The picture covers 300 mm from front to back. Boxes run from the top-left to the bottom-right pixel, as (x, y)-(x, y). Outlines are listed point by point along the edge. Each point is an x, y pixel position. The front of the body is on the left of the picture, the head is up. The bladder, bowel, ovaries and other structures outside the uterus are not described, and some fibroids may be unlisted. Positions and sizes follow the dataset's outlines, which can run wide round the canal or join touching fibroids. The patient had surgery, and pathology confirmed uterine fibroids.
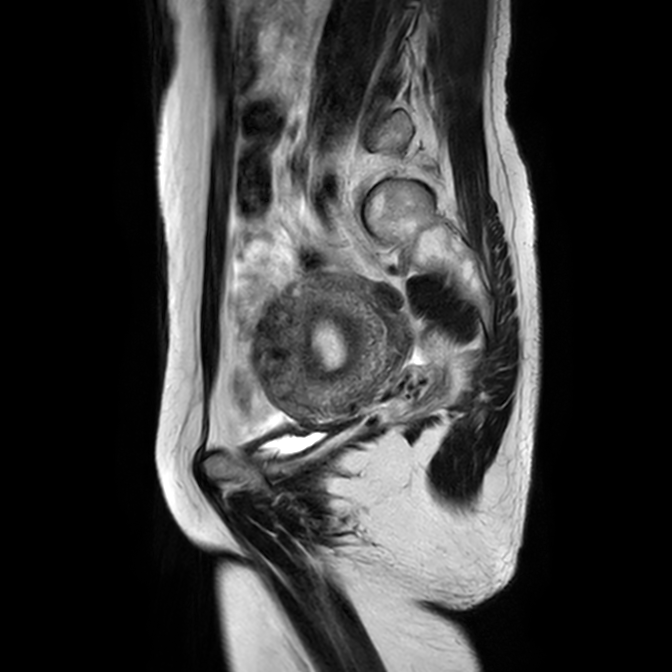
MRI of the uterus, T2-weighted sagittal section, whole slice.
The plane lies through the endometrial canal. Three fibroids are recorded on this image. Fibroid 1: 1.5 x 1.1 cm, intramural/subserosal, in the posterior body just above the isthmus, T2 hypointense to the myometrium. Fibroid 2: 1.5 x 1.1 cm, intramural, in the anterior fundus. Fibroid 3: 1.6 x 1.0 cm, intramural/subserosal, in the anterior fundus. Fibroid 1 bulges the serosal contour.
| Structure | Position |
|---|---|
| uterus with any fibroids | outline (342, 273) (389, 282) (400, 291) (410, 331) (408, 357) (392, 383) (364, 409) (316, 421) (295, 419) (269, 400) (252, 364) (253, 337) (260, 319) (293, 284) |
| endometrium | outline (320, 321) (330, 321) (337, 324) (346, 340) (345, 359) (342, 364) (335, 368) (330, 369) (323, 365) (312, 341) (314, 326) |
| fibroid 1 | outline (382, 282) (389, 282) (400, 291) (404, 297) (401, 307) (397, 309) (387, 308) (378, 302) (375, 288) (377, 284) |
| fibroid 2 | outline (268, 348) (281, 348) (289, 354) (288, 361) (277, 371) (267, 371) (258, 367) (260, 354) |
| fibroid 3 | outline (272, 310) (288, 313) (292, 321) (287, 326) (273, 332) (262, 330) (258, 323) (266, 313) |